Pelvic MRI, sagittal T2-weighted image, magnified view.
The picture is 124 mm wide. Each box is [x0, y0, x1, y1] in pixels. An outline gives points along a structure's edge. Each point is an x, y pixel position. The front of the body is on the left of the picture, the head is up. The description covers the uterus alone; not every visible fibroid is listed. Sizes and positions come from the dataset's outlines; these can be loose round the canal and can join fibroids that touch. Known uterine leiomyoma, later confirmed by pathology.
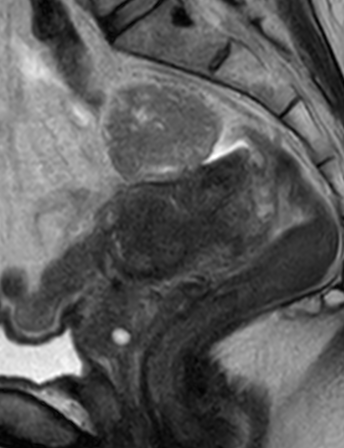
Findings: The slice passes through the lateral part of the uterus, away from the endometrium. This slice shows at least two fibroids. Fibroid 1: 43 x 38 mm, subserosal, intermediate T2 signal. Fibroid 2: 38 x 36 mm, intramural/subserosal. A 7 mm nabothian cyst is seen.
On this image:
- Uterus: box [71, 83, 274, 362]
- Fibroid 1: box [104, 83, 221, 180]
- Fibroid 2: box [103, 187, 196, 285]
- Nabothian cyst: box [113, 327, 129, 345]
Impression: Multiple uterine fibroids, the largest 43 x 38 mm in this plane.